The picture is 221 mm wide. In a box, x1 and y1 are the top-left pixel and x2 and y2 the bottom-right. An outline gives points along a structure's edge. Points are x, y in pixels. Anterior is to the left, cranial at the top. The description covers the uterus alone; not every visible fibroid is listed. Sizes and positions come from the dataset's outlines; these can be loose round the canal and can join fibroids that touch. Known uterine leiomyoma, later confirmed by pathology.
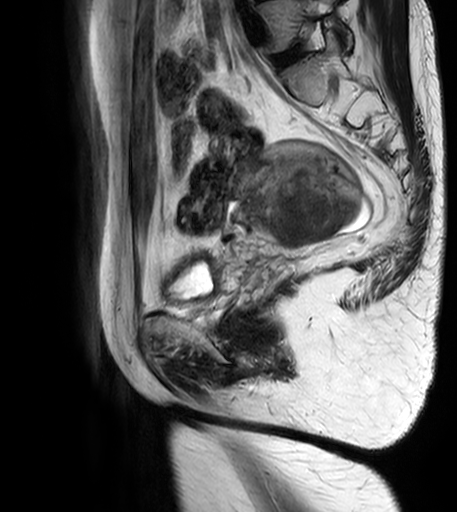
MRI of the pelvis, sagittal T2 slice, close-up.
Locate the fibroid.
Box x1=264 y1=190 x2=357 y2=248.
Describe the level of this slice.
Level: through the lateral part of the uterus, away from the endometrium.
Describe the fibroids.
A 4.7 x 2.8 cm intramural/subserosal fibroid is seen. It lies mostly within the myometrium and has a subserosal part. It is hypointense to the myometrium on T2.